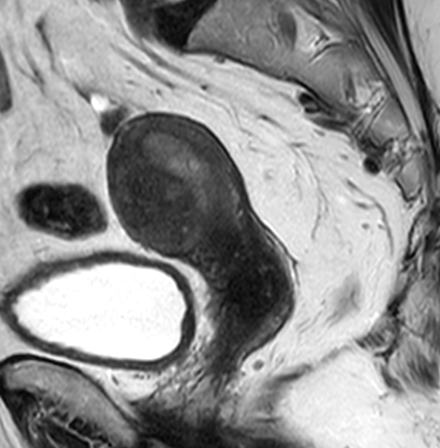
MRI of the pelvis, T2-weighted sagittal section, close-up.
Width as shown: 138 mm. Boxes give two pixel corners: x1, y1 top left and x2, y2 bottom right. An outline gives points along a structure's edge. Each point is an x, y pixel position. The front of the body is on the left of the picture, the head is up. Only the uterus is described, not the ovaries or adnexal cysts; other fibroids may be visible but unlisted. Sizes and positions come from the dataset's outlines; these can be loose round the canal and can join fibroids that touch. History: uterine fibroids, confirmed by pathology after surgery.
The plane lies through the endometrial canal. A fibroid in the anterior body measures 32 x 25 mm. It is about isointense to the myometrium on T2.
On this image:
- Uterus with any fibroids: outline 152,113 187,119 218,142 238,172 254,220 280,252 286,305 261,332 229,339 210,320 203,277 115,217 105,175 110,149 127,121
- Endometrium: outline 147,133 164,133 183,141 201,161 206,169 206,212 186,176 158,164 142,150 141,141
- Fibroid: outline 138,164 178,172 193,189 203,221 189,248 161,249 127,227 115,200 115,184